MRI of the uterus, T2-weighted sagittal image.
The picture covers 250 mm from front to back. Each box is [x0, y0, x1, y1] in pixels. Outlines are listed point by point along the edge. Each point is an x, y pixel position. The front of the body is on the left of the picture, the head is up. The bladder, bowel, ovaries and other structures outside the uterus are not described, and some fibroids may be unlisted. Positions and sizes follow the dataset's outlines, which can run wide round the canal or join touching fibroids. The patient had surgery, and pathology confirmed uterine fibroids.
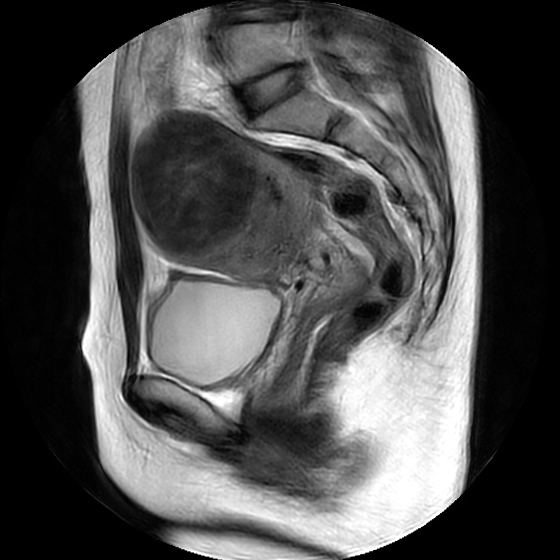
Level: through the lateral part of the uterus. There is a 65 x 55 mm intramural/subserosal fibroid. It lies mostly within the myometrium and has a subserosal part. It is T2 hypointense to the myometrium.
The uterus with any fibroids is seen at box [132, 109, 323, 283].
The fibroid occupies box [132, 109, 254, 253].